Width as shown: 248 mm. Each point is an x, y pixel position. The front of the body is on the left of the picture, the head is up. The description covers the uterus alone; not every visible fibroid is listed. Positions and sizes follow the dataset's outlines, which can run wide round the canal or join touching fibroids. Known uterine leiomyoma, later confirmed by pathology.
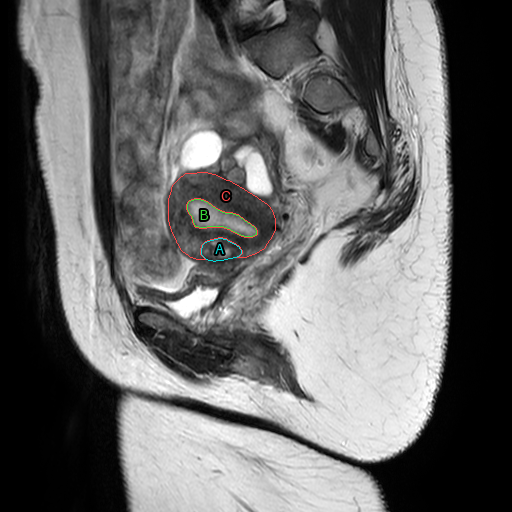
MRI of the female pelvis, T2-weighted sagittal section, with lettered outlines.
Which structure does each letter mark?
A: leiomyoma
B: endometrium
C: myometrium
The plane lies through the body of the uterus and its endometrium. An intramural/subserosal leiomyoma low in the anterior body, near the isthmus at (220, 249) measures 20 x 12 mm. It is T2 isointense to the myometrium. Endometrial thickness is about 11 mm here.